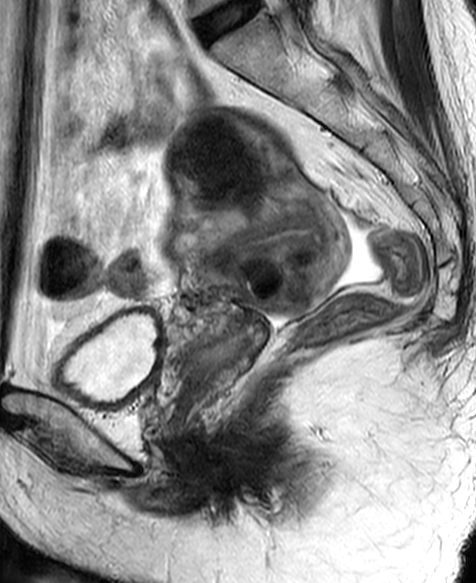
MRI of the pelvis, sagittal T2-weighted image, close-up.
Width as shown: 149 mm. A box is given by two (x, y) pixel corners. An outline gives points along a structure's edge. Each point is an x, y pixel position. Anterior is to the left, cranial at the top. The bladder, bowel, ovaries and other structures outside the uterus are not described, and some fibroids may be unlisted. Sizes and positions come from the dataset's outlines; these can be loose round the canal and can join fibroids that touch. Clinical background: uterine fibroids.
This image runs through the endometrial canal. At least three leiomyomas are seen. Leiomyoma 1: 32 x 29 mm, intramural/subserosal, in the anterior body, T2 hypointense to the myometrium. Leiomyoma 2: 15 x 13 mm, intramural, in the posterior uterine body, T2 hypointense to the myometrium. Leiomyoma 3: 10 x 5 mm, in the posterior body just below the fundus. Leiomyoma 1 lies mostly within the myometrium and has a subserosal part. This slice cuts leiomyoma 1 off-center.
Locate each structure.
The uterus with any fibroids (part 1) occupies outline (205, 110) (240, 110) (278, 128) (300, 170) (335, 209) (350, 241) (349, 264) (308, 308) (264, 310) (236, 297) (212, 305) (179, 299) (175, 264) (160, 246) (172, 199) (165, 156) (180, 124).
Uterus with any fibroids (part 2): outline (233, 313) (253, 314) (260, 324) (253, 348) (209, 379) (193, 379) (182, 374) (177, 365) (178, 348) (220, 315).
The endometrium lies at outline (304, 230) (305, 232) (301, 234) (282, 235) (270, 240) (242, 246) (281, 233).
Leiomyoma 1 is seen at outline (208, 118) (229, 120) (257, 138) (263, 147) (265, 171) (258, 190) (223, 207) (185, 202) (172, 191) (167, 171) (167, 149) (173, 137).
Leiomyoma 2 occupies outline (251, 258) (268, 258) (281, 267) (281, 286) (265, 298) (257, 298) (250, 291) (241, 264).
Leiomyoma 3 lies at box (287, 249)-(317, 265).